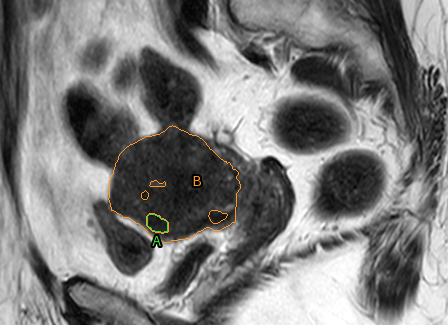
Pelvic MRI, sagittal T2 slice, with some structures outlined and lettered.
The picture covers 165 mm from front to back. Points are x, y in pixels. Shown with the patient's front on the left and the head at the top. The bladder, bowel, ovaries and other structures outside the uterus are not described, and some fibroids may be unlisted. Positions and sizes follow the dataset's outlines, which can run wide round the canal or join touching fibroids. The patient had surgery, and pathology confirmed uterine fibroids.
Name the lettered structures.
A: fibroid 1
B: myometrium
Level: through the edge of the endometrial canal. Three fibroids are recorded on this image. Fibroid 1 at (158, 224): 10 x 6 mm, intramural, in the anterior body just below the fundus. Fibroid 2 at (215, 217): 7 x 4 mm, intramural, in the anterior isthmus. Fibroid 3 at (144, 194): 3 x 3 mm.